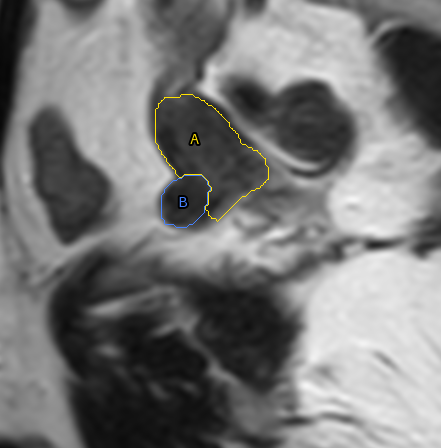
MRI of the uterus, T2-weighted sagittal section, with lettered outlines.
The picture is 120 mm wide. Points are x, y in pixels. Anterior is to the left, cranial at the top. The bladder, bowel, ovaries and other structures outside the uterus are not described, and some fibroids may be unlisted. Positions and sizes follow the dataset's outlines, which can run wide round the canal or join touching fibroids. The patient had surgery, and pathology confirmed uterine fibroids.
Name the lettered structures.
A: myometrium
B: fibroid
This image runs through the lateral part of the uterus. A fibroid at (184, 201) measures 17 x 13 mm. It is T2 hypointense to the myometrium.